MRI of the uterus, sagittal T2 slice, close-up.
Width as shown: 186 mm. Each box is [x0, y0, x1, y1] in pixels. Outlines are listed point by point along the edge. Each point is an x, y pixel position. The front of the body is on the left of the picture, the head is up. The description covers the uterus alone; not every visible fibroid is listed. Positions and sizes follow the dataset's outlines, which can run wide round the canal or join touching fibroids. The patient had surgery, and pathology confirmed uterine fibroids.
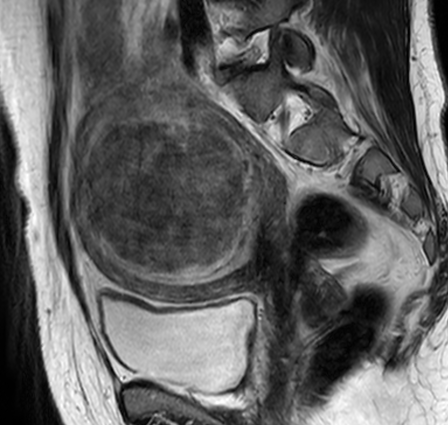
Level: through the endocervical canal, with the endometrium out of plane. An 82 x 71 mm myoma is seen. It is about isointense to the myometrium on T2.
Uterus: box [69, 78, 345, 334].
The endocervical canal occupies box [293, 291, 309, 327].
The myoma occupies box [81, 117, 262, 284].